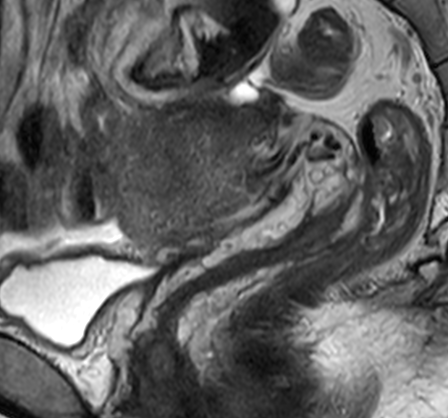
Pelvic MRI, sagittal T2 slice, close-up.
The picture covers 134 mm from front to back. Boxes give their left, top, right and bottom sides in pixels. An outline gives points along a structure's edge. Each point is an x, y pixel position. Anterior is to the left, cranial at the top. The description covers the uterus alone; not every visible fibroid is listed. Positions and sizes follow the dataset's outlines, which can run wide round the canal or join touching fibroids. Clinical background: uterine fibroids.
The plane lies through the lateral part of the uterus.
Structures:
- Uterus: box left=107, top=100, right=277, bottom=248